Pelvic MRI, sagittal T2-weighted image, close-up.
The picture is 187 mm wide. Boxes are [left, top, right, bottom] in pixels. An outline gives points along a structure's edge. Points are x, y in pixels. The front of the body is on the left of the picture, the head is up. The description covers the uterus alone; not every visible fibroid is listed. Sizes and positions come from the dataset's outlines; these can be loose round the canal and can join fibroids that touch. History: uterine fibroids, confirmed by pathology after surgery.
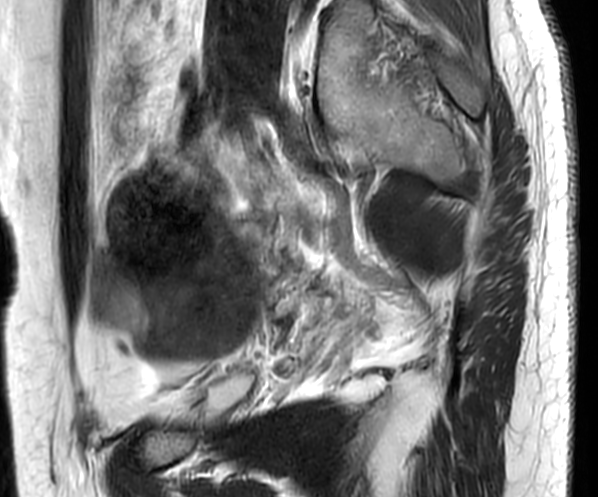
Findings: This image runs through fibroid tissue at the edge of the uterus. A 66 x 38 mm fibroid is seen. It is T2 hypointense to the myometrium.
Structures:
- Fibroid: box [107, 163, 255, 360]
Impression: Uterine fibroid, 66 x 38 mm in this plane.